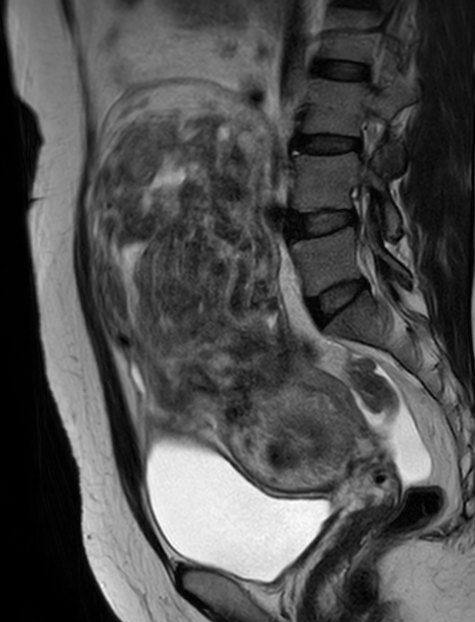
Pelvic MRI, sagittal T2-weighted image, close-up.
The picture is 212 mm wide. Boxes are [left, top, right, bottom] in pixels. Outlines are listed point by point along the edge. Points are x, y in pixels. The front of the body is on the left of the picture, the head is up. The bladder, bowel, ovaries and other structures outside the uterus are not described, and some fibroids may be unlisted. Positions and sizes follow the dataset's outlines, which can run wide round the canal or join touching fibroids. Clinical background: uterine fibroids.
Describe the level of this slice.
This image runs through the myometrium, at the margin of the endometrial canal.
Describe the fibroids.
At least two fibroids are seen. Fibroid 1 at (185, 270): 162 x 96 mm, subserosal, off the fundus, heterogeneous T2 signal. Fibroid 2 at (281, 454): 17 x 14 mm, intramural, in the anterior uterine body, T2 hypointense to the myometrium. Fibroid 1 is mostly exophytic.
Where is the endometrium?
Outline 288,429 293,430 295,433 297,433 310,440 312,442 311,444 294,437 287,430.